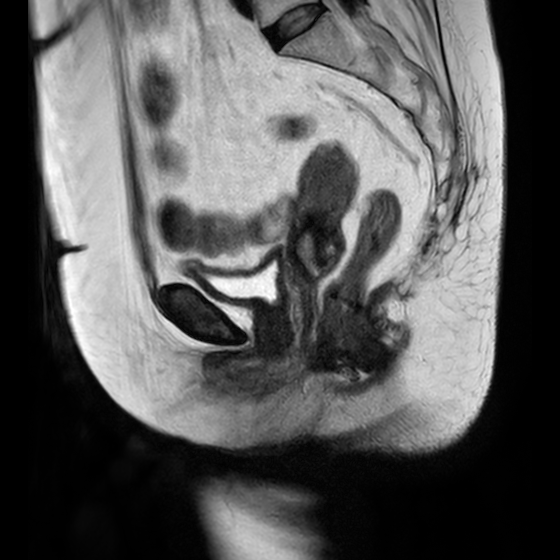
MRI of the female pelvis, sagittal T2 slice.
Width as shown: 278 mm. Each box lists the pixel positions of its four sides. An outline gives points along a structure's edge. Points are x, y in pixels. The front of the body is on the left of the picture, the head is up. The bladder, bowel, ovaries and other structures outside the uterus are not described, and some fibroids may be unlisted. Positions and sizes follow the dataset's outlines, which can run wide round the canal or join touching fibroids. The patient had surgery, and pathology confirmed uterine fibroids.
The plane lies through the cervix and its canal but beside the endometrium.
The whole uterus lies at box left=288, top=140, right=354, bottom=281.
The endocervical canal occupies box left=297, top=236, right=321, bottom=277.